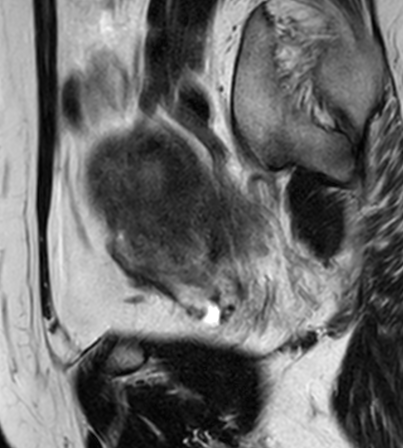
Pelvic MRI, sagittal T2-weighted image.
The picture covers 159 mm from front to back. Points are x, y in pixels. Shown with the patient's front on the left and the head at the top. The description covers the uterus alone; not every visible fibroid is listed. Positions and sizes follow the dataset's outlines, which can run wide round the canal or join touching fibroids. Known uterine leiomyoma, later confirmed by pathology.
The plane lies through the lateral part of the uterus.
Structures:
- Myometrium: (162, 209)